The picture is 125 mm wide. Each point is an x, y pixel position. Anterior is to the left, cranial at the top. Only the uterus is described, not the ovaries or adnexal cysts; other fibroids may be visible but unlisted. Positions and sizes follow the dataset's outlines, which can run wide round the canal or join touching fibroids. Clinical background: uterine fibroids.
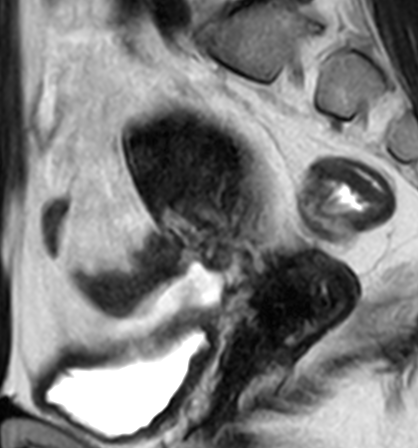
MRI of the uterus, T2-weighted sagittal section.
The slice passes through the lateral part of the uterus, away from the endometrium.
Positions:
- Myometrium: (191, 174)